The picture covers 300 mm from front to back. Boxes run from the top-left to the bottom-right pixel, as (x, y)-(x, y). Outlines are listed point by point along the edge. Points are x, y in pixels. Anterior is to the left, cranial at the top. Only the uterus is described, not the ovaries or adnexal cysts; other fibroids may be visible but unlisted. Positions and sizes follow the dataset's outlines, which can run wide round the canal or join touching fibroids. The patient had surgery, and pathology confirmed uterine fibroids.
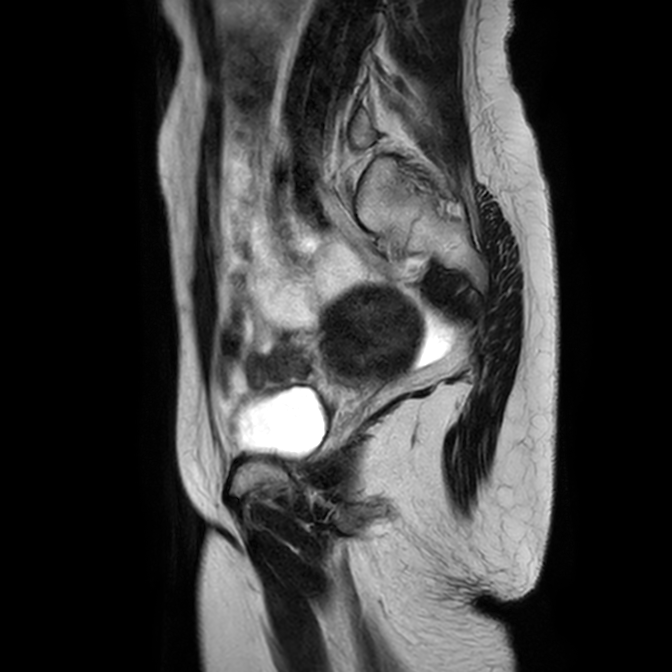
MRI of the female pelvis, T2-weighted sagittal image, full field of view.
This image runs through a fibroid, away from the endometrium. A 4.8 x 4.7 cm fibroid is seen.
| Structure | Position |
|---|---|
| fibroid | box (321, 284)-(423, 378) |